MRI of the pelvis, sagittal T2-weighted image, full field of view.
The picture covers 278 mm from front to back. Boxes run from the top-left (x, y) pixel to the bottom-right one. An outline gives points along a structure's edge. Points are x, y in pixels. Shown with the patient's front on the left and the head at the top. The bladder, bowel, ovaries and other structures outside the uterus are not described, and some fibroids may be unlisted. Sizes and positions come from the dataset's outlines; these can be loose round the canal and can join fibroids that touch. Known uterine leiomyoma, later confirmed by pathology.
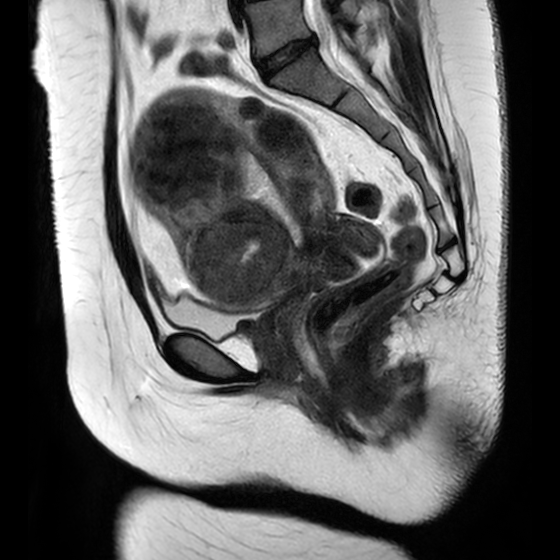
The slice passes along the endocervical canal and up the endometrial canal. Four leiomyomas are recorded on this image. Leiomyoma 1: 5.6 x 5.3 cm, transmural (submucosal/subserosal), at the fundus, T2 hypointense to the myometrium. Leiomyoma 2: 5.3 x 4.6 cm, transmural (submucosal/subserosal), in the anterior body. Leiomyoma 3: 2.6 x 2.2 cm, intramural/subserosal, at the posterior fundus, T2 hypointense to the myometrium. Leiomyoma 4: 1.3 x 1.2 cm, intramural/subserosal, at the posterior fundus, T2 hypointense to the myometrium. Leiomyoma 1 spans the myometrium from the endometrium to the serosa. This slice cuts leiomyoma 1 off-center.
Uterus with any fibroids: outline 176,87 210,88 240,100 253,97 298,118 327,169 335,209 368,223 379,235 376,256 339,280 303,281 249,305 218,301 199,289 184,270 165,228 141,204 133,182 132,143 138,123 150,103.
The endometrial canal lies at outline 245,150 253,156 298,227 301,244 296,249 291,236 271,209 259,201 241,196 246,179.
The endocervical canal is seen at outline 345,247 356,255 369,259 369,261 361,268 361,265 356,259 355,256.
Leiomyoma 1 lies at outline 168,104 210,108 233,133 238,182 227,196 178,208 156,201 138,181 148,122 156,109.
Leiomyoma 2 is seen at outline 233,212 255,212 274,219 286,240 274,277 244,304 212,299 188,277 187,270 194,232 204,221.
Leiomyoma 3 is seen at outline 276,109 290,113 305,126 303,144 293,152 280,154 260,144 256,138 256,122 268,111.
Leiomyoma 4: outline 248,97 261,100 263,104 263,110 257,116 248,119 241,116 238,108 241,100.